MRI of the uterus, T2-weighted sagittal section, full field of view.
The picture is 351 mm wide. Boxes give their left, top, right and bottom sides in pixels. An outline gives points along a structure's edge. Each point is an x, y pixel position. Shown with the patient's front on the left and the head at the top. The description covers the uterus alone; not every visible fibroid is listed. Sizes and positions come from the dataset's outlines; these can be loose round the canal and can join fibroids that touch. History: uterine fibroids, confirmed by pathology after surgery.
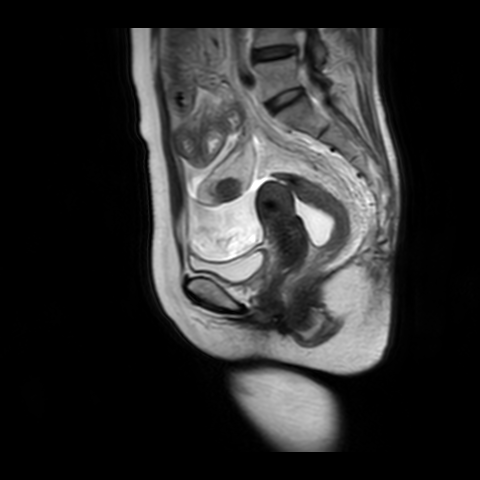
The plane lies through the myometrium beside the endometrial canal. There is a 1.2 x 0.7 cm fibroid. It is T2 hypointense to the myometrium.
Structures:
- Uterus with any fibroids: box left=254, top=180, right=308, bottom=266
- Fibroid: box left=262, top=200, right=277, bottom=210